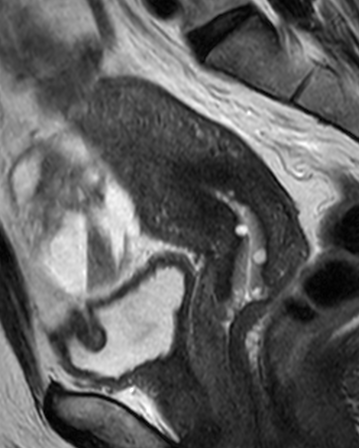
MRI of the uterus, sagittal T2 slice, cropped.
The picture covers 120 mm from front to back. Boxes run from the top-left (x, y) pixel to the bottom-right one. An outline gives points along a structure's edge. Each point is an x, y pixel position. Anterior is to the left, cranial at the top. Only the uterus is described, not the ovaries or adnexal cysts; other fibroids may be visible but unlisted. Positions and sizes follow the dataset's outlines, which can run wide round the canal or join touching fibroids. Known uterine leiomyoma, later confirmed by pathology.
The plane lies through the endometrial and endocervical canals. The uterus lies anteverted. In this plane the uterus measures 92 x 48 mm. There are nabothian cysts, up to 6 mm.
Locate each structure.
The uterus with any fibroids lies at outline 122,76 158,86 242,138 293,203 306,245 301,259 229,319 216,313 209,297 204,261 142,233 131,194 74,126 96,81.
The endometrial and endocervical canal lies at outline 210,188 251,209 262,228 265,249 258,248 252,258 257,264 264,261 259,267 259,275 267,290 258,299 246,303 233,303 233,277 241,236 246,233 248,228 239,225 235,215 222,200 212,194.
Nabothian cyst 1 is seen at box (253, 248) to (265, 263).
Nabothian cyst 2 is seen at box (236, 226) to (247, 235).
Nabothian cyst 3 is seen at box (252, 288) to (260, 294).